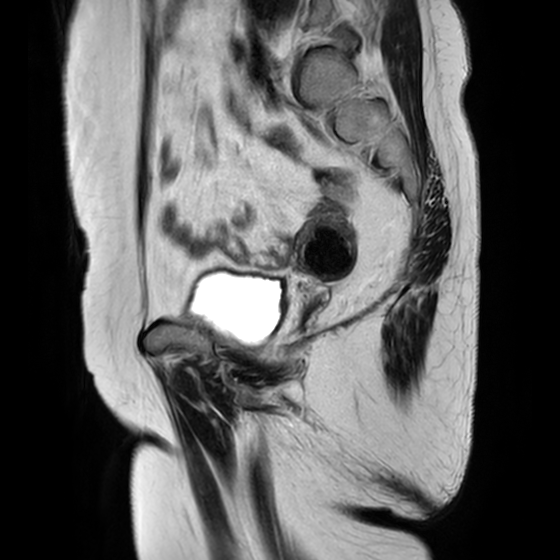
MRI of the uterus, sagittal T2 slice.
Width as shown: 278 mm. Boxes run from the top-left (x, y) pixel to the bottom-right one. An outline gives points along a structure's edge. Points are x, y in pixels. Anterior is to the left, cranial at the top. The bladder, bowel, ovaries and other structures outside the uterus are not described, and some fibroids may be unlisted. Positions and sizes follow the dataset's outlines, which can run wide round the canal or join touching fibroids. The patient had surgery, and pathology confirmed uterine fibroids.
This image runs through the lateral part of the uterus. A 26 x 23 mm intramural myoma is seen. It is T2 hypointense to the myometrium.
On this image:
- Uterus: box (293, 215) to (357, 281)
- Myoma: box (305, 226) to (350, 275)